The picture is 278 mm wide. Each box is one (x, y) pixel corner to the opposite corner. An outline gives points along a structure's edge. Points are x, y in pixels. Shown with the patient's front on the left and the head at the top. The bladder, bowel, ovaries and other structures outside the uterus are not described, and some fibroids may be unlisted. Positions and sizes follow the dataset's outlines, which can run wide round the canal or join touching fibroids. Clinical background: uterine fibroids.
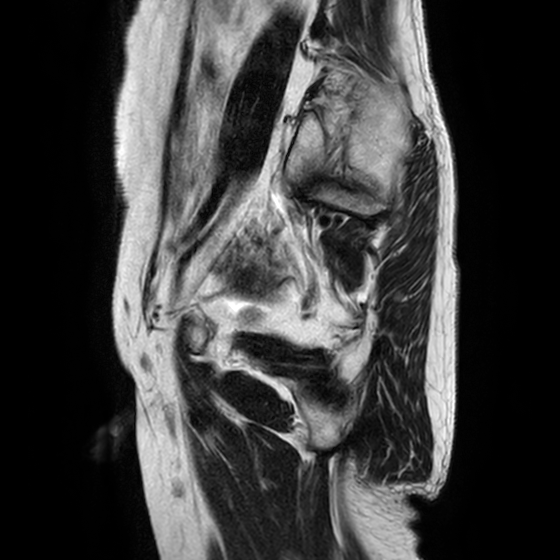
MRI of the uterus, sagittal T2-weighted image, whole slice.
The slice passes through the lateral part of the uterus.
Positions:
- Whole uterus: box (227, 253) to (284, 302)